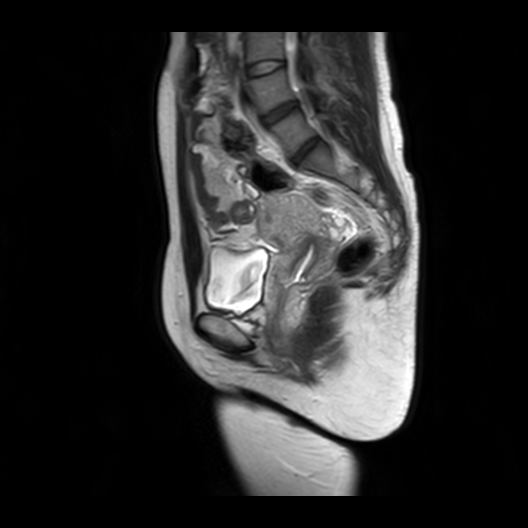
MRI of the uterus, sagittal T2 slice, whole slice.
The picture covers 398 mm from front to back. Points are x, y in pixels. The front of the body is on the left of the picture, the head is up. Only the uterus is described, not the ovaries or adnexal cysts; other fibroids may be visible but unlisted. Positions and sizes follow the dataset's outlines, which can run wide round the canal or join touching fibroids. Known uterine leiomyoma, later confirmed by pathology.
Level: through the cervix and its canal but beside the endometrium. A myoma at (268, 218) measures 10 x 6 mm. It is larger on neighboring slices. There is a nabothian cyst of 4 mm.